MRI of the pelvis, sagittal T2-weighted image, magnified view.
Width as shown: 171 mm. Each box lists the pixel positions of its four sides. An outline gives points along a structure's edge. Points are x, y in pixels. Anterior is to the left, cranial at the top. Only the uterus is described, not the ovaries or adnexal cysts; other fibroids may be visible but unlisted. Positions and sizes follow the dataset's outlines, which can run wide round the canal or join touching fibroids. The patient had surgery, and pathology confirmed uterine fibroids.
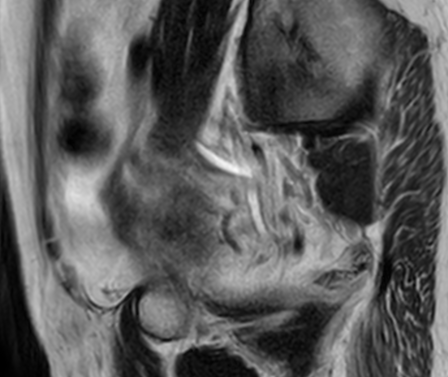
Level: through the lateral part of the uterus, away from the endometrium.
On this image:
- Uterus: box left=112, top=154, right=216, bottom=270